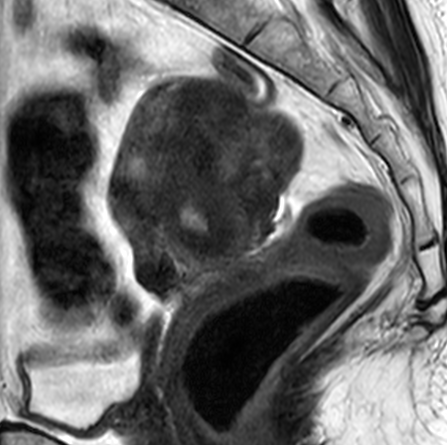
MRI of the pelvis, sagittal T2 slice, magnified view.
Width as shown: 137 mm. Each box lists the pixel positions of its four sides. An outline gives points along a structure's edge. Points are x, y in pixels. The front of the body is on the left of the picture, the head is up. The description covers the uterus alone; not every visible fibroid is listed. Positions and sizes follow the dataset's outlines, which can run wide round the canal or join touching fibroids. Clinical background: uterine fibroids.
The slice passes through the endometrial canal. This slice shows at least six fibroids. Fibroid 1: 2.4 x 1.8 cm, intramural/subserosal, at the posterior fundus, T2 hypointense to the myometrium. Fibroid 2: 1.8 x 1.8 cm, intramural/subserosal, low in the posterior body, near the isthmus. Fibroid 3: 1.5 x 1.4 cm, intramural/subserosal, in the anterior isthmus, T2 hypointense to the myometrium. Fibroid 4: 10 x 8 mm, intramural, in the posterior body, T2 hypointense to the myometrium. Fibroid 5: 8 x 7 mm, intramural/subserosal, in the anterior body. Fibroid 6: 8 x 6 mm, in the posterior body.
Uterus with any fibroids: outline (183, 78) (235, 84) (262, 114) (284, 117) (300, 136) (301, 159) (262, 241) (159, 297) (137, 281) (134, 248) (109, 196) (111, 175) (141, 98).
The endometrial canal lies at box left=178, top=199, right=207, bottom=234.
Fibroid 1 lies at outline (189, 78) (238, 85) (246, 96) (248, 112) (235, 118) (234, 126) (229, 130) (191, 130) (185, 126) (180, 123) (182, 115) (175, 109) (174, 92).
Fibroid 2 occupies outline (256, 166) (271, 166) (284, 175) (286, 188) (279, 191) (279, 208) (274, 215) (251, 218) (238, 200) (230, 178) (241, 169).
Fibroid 3 occupies outline (163, 252) (167, 252) (175, 265) (180, 289) (169, 289) (163, 297) (159, 297) (152, 290) (145, 290) (139, 284) (136, 268) (147, 259) (159, 260).
Fibroid 4 is seen at box left=194, top=140, right=221, bottom=166.
Fibroid 5 occupies box left=113, top=180, right=136, bottom=199.
Fibroid 6: box left=271, top=128, right=292, bottom=152.